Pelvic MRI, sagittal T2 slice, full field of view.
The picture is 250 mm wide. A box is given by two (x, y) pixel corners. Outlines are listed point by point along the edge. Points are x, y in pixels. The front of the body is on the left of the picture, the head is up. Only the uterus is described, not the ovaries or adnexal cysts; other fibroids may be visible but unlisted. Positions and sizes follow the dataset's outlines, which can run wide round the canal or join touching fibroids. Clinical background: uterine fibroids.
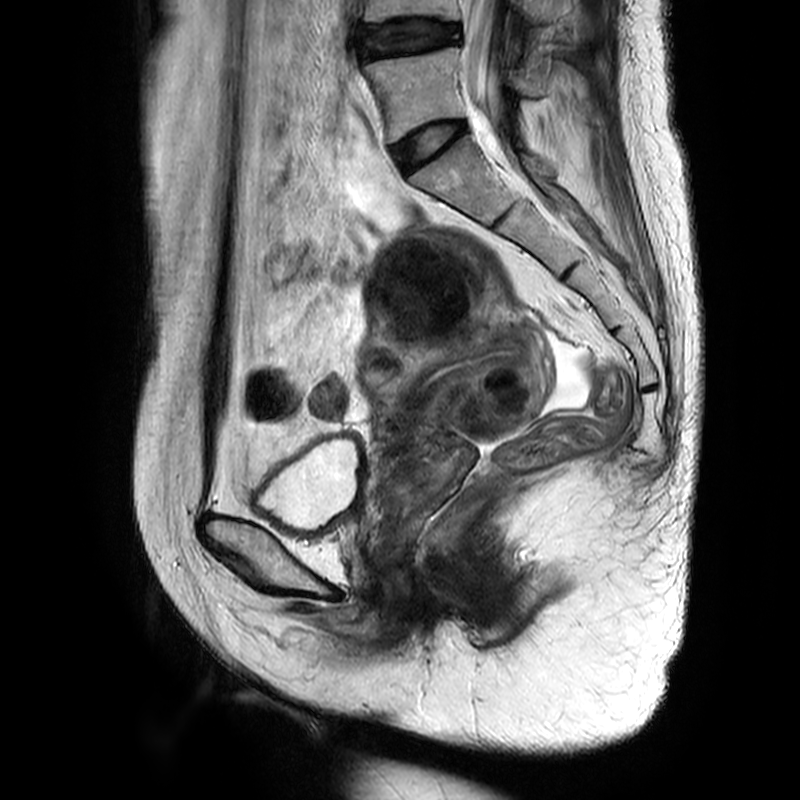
The plane lies through the endometrial canal. This slice shows at least four fibroids. Fibroid 1: 3.6 x 3.3 cm, intramural/subserosal, in the anterior uterine body, T2 hypointense to the myometrium. Fibroid 2: 1.6 x 1.2 cm, in the posterior body just below the fundus, T2 hypointense to the myometrium. Fibroid 3: 1.2 x 1.0 cm, intramural, in the posterior body just above the isthmus. Fibroid 4: 1.2 x 1.1 cm, at the anterior isthmus. Fibroid 1 bulges the serosal contour. The distance from fibroid 1 to the endometrium is 9 mm. This slice cuts fibroid 1 off-center.
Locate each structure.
The whole uterus occupies box (358, 226)-(554, 516).
The endometrium occupies outline (515, 350) (518, 352) (511, 354) (492, 355) (476, 362) (448, 370) (439, 374) (424, 389) (422, 390) (420, 388) (433, 374) (445, 367) (458, 364) (466, 360) (479, 358) (491, 352).
Fibroid 1 lies at box (361, 238)-(469, 344).
Fibroid 2 occupies box (486, 367)-(528, 414).
Fibroid 3 occupies box (448, 384)-(480, 421).
Fibroid 4 is seen at box (364, 348)-(398, 385).